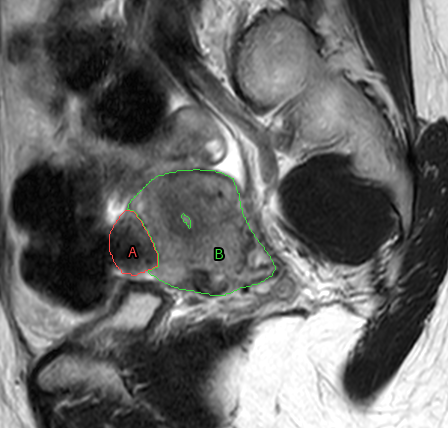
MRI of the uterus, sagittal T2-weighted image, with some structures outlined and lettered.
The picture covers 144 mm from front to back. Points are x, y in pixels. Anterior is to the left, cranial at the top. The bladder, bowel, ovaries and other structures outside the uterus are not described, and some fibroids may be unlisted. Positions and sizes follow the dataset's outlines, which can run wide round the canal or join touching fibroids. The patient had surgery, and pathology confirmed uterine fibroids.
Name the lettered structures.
A: fibroid
B: myometrium
The plane lies through the myometrium, at the margin of the endometrial canal. A subserosal fibroid off the anterior fundus at (131, 249) measures 2.2 x 1.6 cm. It is T2 hypointense to the myometrium.